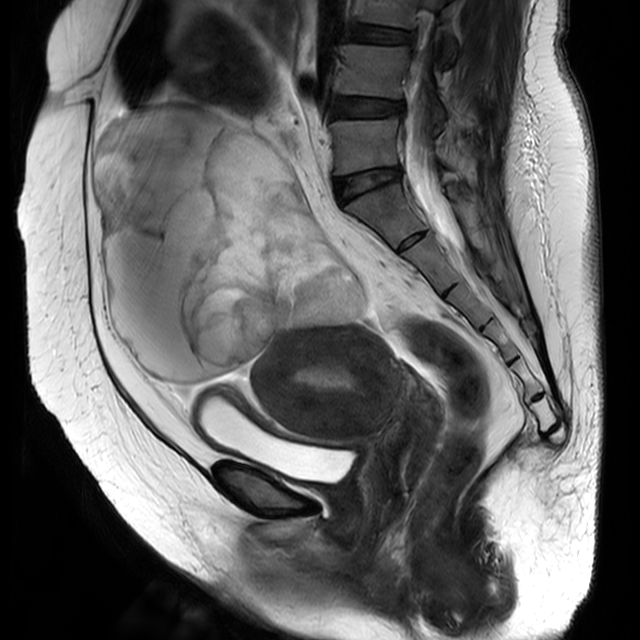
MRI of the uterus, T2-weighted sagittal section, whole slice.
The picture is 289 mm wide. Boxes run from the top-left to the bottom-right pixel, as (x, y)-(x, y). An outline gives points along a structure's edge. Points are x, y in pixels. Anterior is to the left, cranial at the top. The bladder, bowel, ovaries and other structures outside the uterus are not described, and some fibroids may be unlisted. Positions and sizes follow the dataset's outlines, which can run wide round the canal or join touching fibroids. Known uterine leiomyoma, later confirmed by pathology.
This image runs through the endometrial and endocervical canals. Anteverted uterus. The endometrium is about 9 mm thick on this image.
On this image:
- Uterus: box (251, 324)-(440, 494)
- Endometrium: box (289, 365)-(361, 392)
- Endocervical canal: outline (413, 439) (413, 448) (403, 476) (406, 486) (405, 491) (401, 481) (401, 455) (412, 444)